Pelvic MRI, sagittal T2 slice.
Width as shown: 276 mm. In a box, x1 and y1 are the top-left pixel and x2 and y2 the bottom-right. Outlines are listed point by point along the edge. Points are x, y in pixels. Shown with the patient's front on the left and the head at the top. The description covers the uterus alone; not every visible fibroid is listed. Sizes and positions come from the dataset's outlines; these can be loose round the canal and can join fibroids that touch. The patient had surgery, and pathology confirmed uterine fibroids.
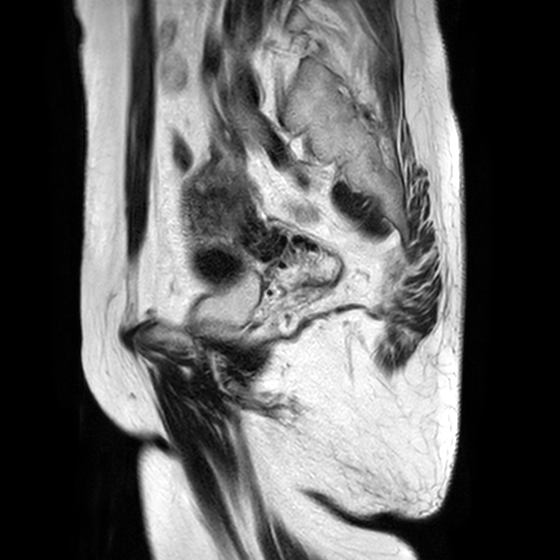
This image runs through the lateral part of the uterus. A 2.4 x 1.7 cm fibroid is seen. It is larger on neighboring slices. It is hypointense to the myometrium on T2.
[{"name": "whole uterus", "at": "outline 205,168 232,169 245,175 263,198 240,241 246,270 222,292 207,291 189,272 181,227 180,194 185,178"}, {"name": "fibroid", "at": "outline 209,250 234,255 240,261 239,271 223,281 214,282 205,278 195,264 195,253"}]